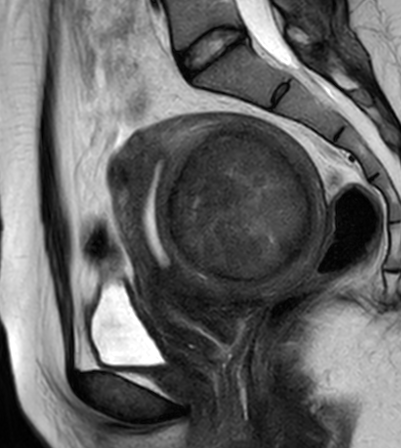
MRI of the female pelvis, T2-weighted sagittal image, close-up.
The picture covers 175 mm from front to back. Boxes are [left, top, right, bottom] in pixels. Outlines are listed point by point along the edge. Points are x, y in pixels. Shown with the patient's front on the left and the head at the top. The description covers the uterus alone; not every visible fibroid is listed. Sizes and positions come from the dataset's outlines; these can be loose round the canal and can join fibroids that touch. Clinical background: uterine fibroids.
This image runs along the endocervical canal and up the endometrial canal. In this plane the uterus measures 109 x 97 mm, leiomyomas included. This slice shows at least two leiomyomas. Leiomyoma 1: 67 x 61 mm, intramural, in the posterior uterine body, T2 isointense to the myometrium. Leiomyoma 2: 15 x 10 mm, intramural/subserosal, in the anterior body just below the fundus.
[{"name": "whole uterus", "at": "outline 214,113 256,117 296,140 322,177 326,217 316,263 306,280 275,298 227,302 223,309 232,321 232,337 227,351 211,359 166,337 146,309 118,234 114,192 107,177 111,158 144,125"}, {"name": "endometrial canal", "at": "outline 159,161 161,161 161,167 154,187 154,211 157,232 168,261 168,264 165,265 159,264 152,254 143,225 146,195 154,181 155,166"}, {"name": "endocervical canal", "at": "outline 170,308 193,322 198,322 213,337 223,344 227,348 227,351 225,352 215,345 200,332 175,324 170,316"}, {"name": "leiomyoma 1", "at": "outline 234,129 261,132 273,140 298,170 308,203 308,232 294,257 271,274 249,281 224,279 194,265 171,226 172,198 185,166 206,141"}, {"name": "leiomyoma 2", "at": "outline 113,157 122,159 127,169 125,185 119,189 111,188 107,179 110,160"}]